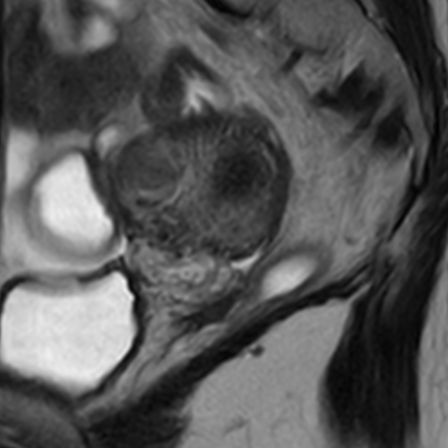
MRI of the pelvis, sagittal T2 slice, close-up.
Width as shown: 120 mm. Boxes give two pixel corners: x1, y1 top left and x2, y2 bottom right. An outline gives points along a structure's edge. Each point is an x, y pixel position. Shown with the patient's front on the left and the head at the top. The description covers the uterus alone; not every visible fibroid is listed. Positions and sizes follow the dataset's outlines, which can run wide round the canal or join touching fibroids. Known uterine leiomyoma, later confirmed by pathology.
The plane lies through the lateral part of the uterus, away from the endometrium. A 23 x 20 mm intramural/subserosal leiomyoma is seen. It is T2 isointense to the myometrium.
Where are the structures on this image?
The whole uterus lies at box x1=107 y1=122 x2=280 y2=255.
The leiomyoma is seen at box x1=107 y1=135 x2=180 y2=218.